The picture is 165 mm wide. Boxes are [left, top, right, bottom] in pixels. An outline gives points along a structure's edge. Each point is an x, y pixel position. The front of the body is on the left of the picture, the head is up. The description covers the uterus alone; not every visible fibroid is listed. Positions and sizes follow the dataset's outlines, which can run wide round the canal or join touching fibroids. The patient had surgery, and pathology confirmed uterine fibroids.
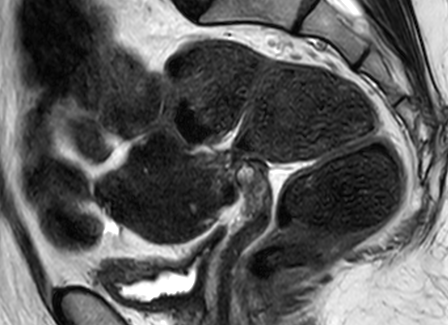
MRI of the pelvis, sagittal T2-weighted image.
This image runs through the lateral part of the uterus. There is a 14 x 12 mm intramural/subserosal fibroid. It bulges the serosal contour. On T2 it is hypointense relative to the myometrium.
[{"name": "uterus", "at": "box [93, 130, 238, 246]"}, {"name": "fibroid", "at": "box [144, 131, 177, 167]"}]